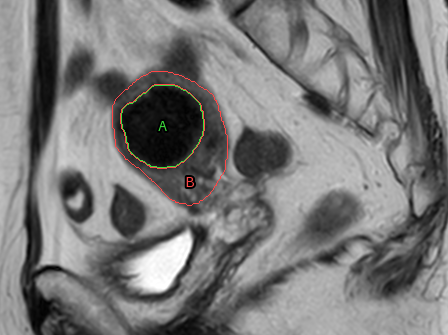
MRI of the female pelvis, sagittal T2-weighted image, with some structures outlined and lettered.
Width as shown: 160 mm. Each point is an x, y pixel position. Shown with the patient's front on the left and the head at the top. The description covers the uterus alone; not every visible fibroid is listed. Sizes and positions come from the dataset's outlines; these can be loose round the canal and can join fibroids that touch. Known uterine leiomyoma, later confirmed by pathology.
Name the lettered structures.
A: fibroid
B: myometrium
The slice passes through the lateral part of the uterus. There is a 31 x 29 mm intramural fibroid. It is T2 hypointense to the myometrium.